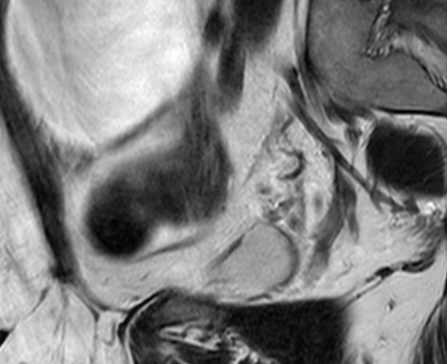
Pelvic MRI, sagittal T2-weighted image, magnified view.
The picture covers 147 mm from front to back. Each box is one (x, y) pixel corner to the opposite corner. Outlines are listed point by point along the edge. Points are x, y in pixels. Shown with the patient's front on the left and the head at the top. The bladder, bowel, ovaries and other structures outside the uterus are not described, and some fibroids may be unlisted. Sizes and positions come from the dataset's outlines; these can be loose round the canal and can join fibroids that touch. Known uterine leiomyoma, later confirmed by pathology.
The slice passes through the lateral part of the uterus. A myoma at (118, 231) measures 2.5 x 2.0 cm. It is larger on neighboring slices. It is T2 hypointense to the myometrium.